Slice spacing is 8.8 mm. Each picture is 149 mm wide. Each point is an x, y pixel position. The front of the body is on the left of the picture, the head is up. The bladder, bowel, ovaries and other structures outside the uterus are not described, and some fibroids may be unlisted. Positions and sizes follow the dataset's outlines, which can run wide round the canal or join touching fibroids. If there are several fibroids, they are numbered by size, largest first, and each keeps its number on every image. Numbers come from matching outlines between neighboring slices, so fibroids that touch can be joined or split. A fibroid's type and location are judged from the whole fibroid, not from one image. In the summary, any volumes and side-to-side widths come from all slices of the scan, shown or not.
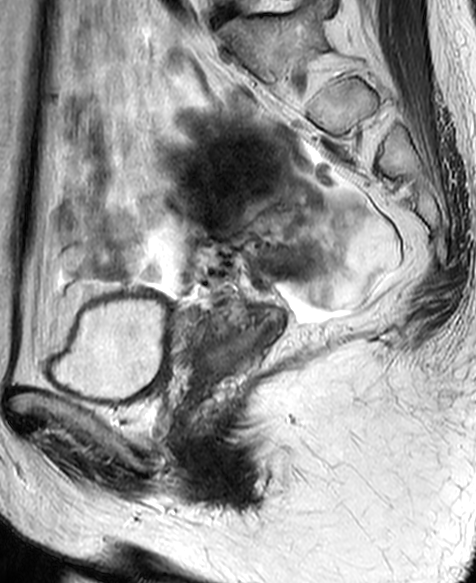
MRI of the pelvis: 7 sagittal T2-weighted images, ordered from the patient's right to left.
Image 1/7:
The slice passes through the right lateral part of the uterus. One fibroid is recorded on this image. Fibroid 1: 31 x 25 mm, in the anterior body, T2 hypointense to the myometrium. Points: myometrium (279, 236), fibroid 1 (227, 177).
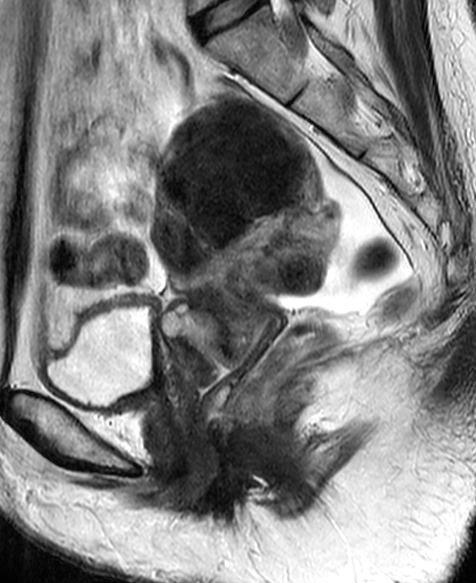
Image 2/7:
This image runs through the endocervical canal, with the endometrium out of plane. Three fibroids are recorded on this image. Fibroid 1: 47 x 45 mm, intramural/subserosal, in the anterior uterine body. Fibroid 2: 21 x 13 mm, intramural/subserosal, at the anterior isthmus. Fibroid 5: 15 x 14 mm, intramural/subserosal, in the posterior uterine body. All are hypointense to the myometrium on T2. Fibroid 1 lies mostly within the myometrium and has a subserosal part. There are nabothian cysts, up to 8 mm. Points: myometrium (227, 284), endocervical canal (200, 328), fibroid 1 (230, 164), fibroid 2 (181, 253), fibroid 5 (302, 274), nabothian cyst (171, 323), nabothian cyst (181, 308).
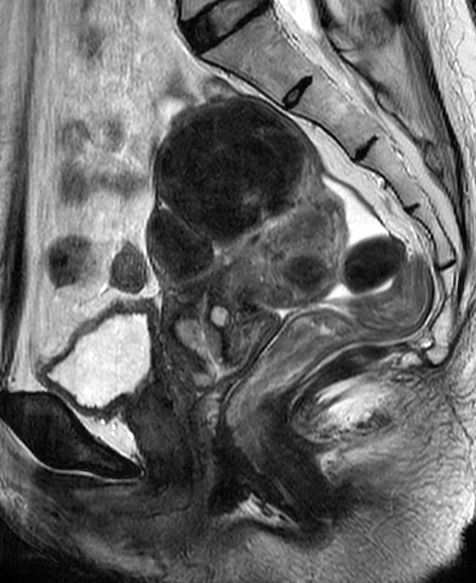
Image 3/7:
The slice passes through the cervix and its canal but beside the endometrium. Two fibroids are recorded on this image. Fibroid 1: 62 x 44 mm, intramural/subserosal, in the anterior uterine body. Fibroid 4: 14 x 10 mm, in the posterior body. Both are T2 hypointense to the myometrium. There is a nabothian cyst of 7 mm. Points: myometrium (251, 268), endocervical canal (196, 333), fibroid 1 (231, 172), fibroid 4 (306, 271), nabothian cyst (220, 316).
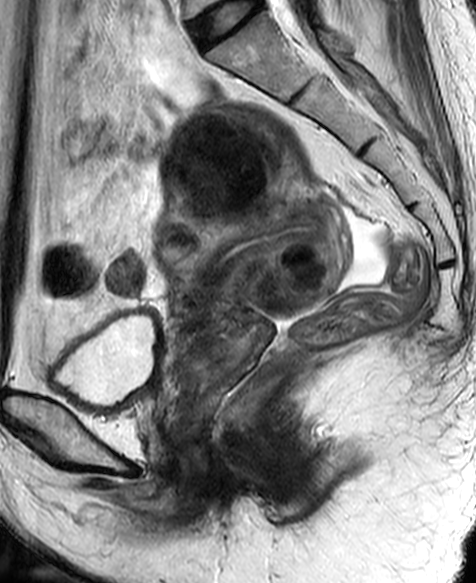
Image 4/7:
This image runs through the endometrial canal. This slice shows at least four fibroids. Fibroid 1: 36 x 33 mm, intramural/subserosal, in the anterior uterine body, T2 hypointense to the myometrium. Fibroid 3: 12 x 11 mm, intramural/subserosal, at the anterior isthmus. Fibroid 4: 16 x 12 mm, in the posterior body, T2 hypointense to the myometrium. Fibroid 6: 12 x 10 mm, intramural, in the posterior uterine body. Points: cervical stroma (212, 327), endometrial canal (265, 238), fibroid 1 (209, 167), fibroid 3 (176, 241), fibroid 4 (306, 271), fibroid 6 (261, 278).
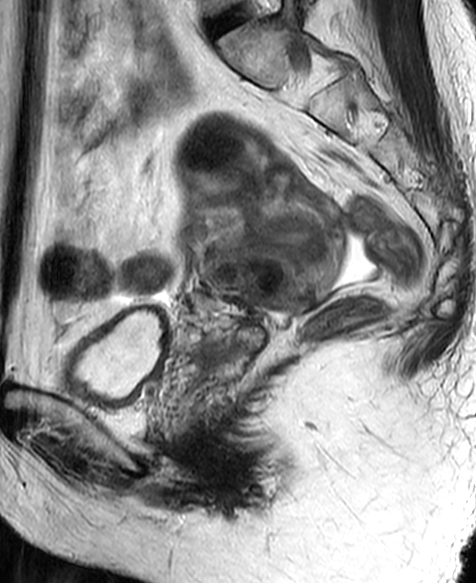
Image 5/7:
This image runs through the edge of the endometrial canal. At least three fibroids are seen. Fibroid 1: 20 x 12 mm, in the anterior uterine body, T2 hypointense to the myometrium. Fibroid 6: 12 x 10 mm, intramural, in the posterior body, T2 hypointense to the myometrium. Fibroid 7: 7 x 7 mm, intramural. Points: myometrium (229, 215), endometrial canal (297, 238), fibroid 1 (216, 150), fibroid 6 (270, 274), fibroid 7 (226, 273).
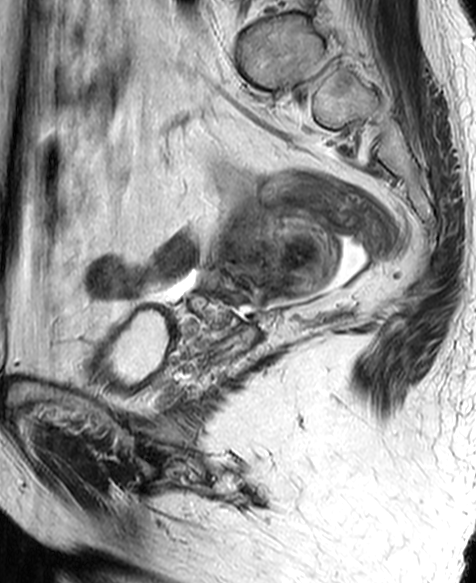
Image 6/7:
The slice passes through the left lateral part of the uterus. Points: myometrium (259, 254).
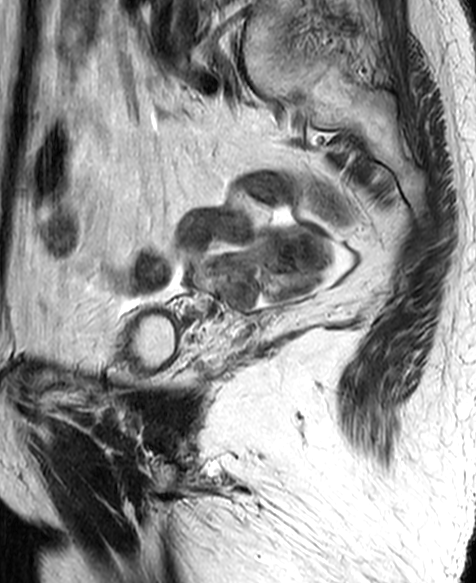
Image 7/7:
The plane lies through the left lateral part of the uterus. Points: myometrium (292, 260).
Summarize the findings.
The uterus is retroverted. With any fibroids the uterus measures about 90 x 64 x 62 mm (two sagittal diameters x width) and 160 mL. Seven fibroids are numbered. Fibroid 1, the largest (image 3): 62 x 44 x 48 mm, intramural/subserosal, in the anterior uterine body, T2 hypointense to the myometrium. Fibroid 2 (image 2): 21 x 13 mm, intramural/subserosal, at the anterior isthmus, T2 hypointense to the myometrium. Total fibroid volume is about 51 mL. Nabothian cysts are present, up to 8 mm. The diagnosis of leiomyoma was confirmed by pathology.